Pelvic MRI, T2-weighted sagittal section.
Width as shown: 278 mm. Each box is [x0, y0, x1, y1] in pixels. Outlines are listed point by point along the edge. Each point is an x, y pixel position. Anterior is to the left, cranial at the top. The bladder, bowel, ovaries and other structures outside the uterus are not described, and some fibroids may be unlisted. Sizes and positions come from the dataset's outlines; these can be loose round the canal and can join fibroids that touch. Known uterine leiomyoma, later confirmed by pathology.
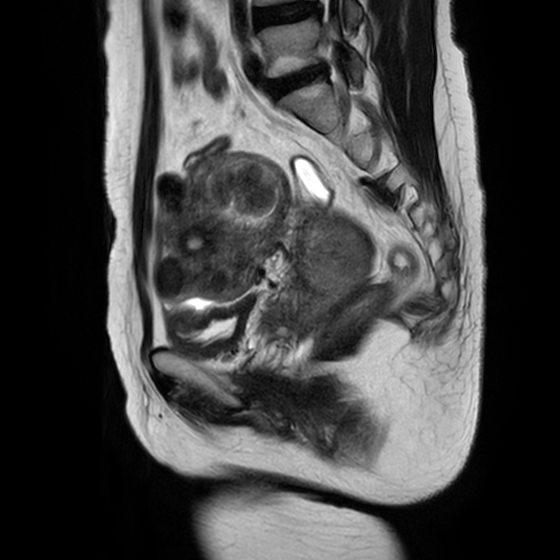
This image runs through the endometrial canal. Five fibroids are recorded on this image. Fibroid 1 at (334, 255): 43 x 39 mm, in the posterior body, T2 isointense to the myometrium. Fibroid 2 at (250, 189): 35 x 28 mm, intramural, in the posterior body, T2 isointense to the myometrium. Fibroid 3 at (169, 279): 23 x 14 mm, intramural/subserosal, at the anterior fundus, T2 hypointense to the myometrium. Fibroid 4 at (171, 188): 21 x 15 mm, intramural/subserosal, in the posterior fundus, T2 hypointense to the myometrium. Fibroid 5 at (219, 282): 12 x 8 mm, intramural, in the anterior uterine body, T2 hypointense to the myometrium.